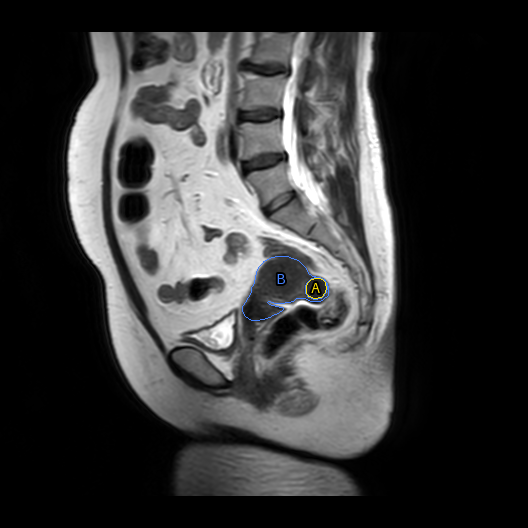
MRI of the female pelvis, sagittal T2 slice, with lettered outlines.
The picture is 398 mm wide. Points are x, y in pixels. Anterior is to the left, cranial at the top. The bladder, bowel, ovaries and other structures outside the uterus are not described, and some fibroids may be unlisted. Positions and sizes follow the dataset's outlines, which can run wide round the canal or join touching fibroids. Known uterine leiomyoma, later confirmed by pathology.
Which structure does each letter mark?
A: myoma
B: myometrium
The plane lies through the myometrium, with the endometrium out of plane. There is a 17 x 16 mm intramural/subserosal myoma at (316, 288). It is hypointense to the myometrium on T2.